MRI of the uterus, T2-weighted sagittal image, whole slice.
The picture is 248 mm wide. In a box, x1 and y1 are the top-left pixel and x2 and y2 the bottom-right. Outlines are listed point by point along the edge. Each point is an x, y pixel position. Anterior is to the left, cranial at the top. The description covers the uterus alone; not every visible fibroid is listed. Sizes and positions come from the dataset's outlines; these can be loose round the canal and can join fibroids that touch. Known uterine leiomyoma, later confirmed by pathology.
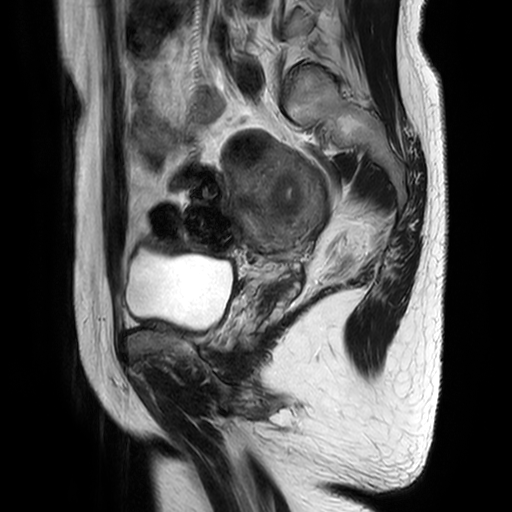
This image runs through the myometrium, at the margin of the endometrial canal. This slice shows at least two fibroids. Fibroid 1: 2.5 x 1.8 cm, in the fundus, T2 hypointense to the myometrium. Fibroid 2: 1.4 x 0.5 cm, in the anterior body.
[{"name": "uterus with any fibroids", "at": "box x1=220 y1=128 x2=329 y2=252"}, {"name": "endometrial canal", "at": "box x1=287 y1=187 x2=291 y2=197"}, {"name": "fibroid 1", "at": "box x1=220 y1=128 x2=271 y2=164"}, {"name": "fibroid 2", "at": "outline 240,195 251,200 258,207 260,213 256,214 243,205 240,202"}]